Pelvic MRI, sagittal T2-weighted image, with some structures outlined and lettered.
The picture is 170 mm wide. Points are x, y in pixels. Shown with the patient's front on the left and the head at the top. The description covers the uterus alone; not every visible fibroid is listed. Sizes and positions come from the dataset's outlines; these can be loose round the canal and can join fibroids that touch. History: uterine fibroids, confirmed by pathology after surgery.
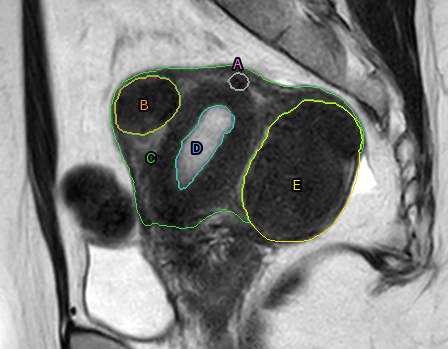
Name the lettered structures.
A: fibroid 3
B: fibroid 2
C: myometrium
D: endometrium
E: fibroid 1
The slice passes through the endometrial canal. Three fibroids are recorded on this image. Fibroid 1 at (299, 182): 5.8 x 4.0 cm, intramural/subserosal, in the posterior body. Fibroid 2 at (145, 105): 2.7 x 2.1 cm, intramural/subserosal, in the anterior uterine body, T2 hypointense to the myometrium. Fibroid 3 at (237, 81): 8 x 7 mm, intramural, at the fundus. The distance from fibroid 1 to the endometrium is 13 mm.